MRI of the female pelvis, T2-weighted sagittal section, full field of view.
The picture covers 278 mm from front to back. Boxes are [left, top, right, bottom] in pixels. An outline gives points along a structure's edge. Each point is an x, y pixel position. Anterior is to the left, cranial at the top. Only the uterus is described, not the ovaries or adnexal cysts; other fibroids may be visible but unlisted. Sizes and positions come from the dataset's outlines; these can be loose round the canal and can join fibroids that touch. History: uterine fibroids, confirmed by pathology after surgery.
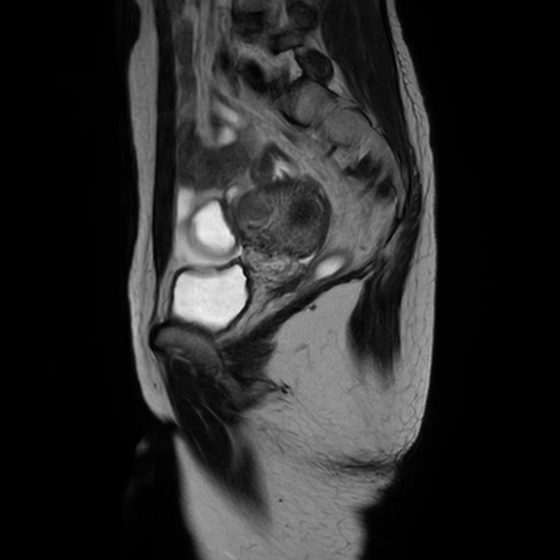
This image runs through the lateral part of the uterus. There is a 23 x 20 mm intramural/subserosal myoma. It is about isointense to the myometrium on T2.
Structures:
- Uterus: outline 277,184 306,188 323,205 324,233 302,254 258,251 244,242 234,224 232,212 239,195
- Myoma: outline 249,191 259,192 267,201 271,212 266,226 254,235 239,231 234,224 232,214 239,195